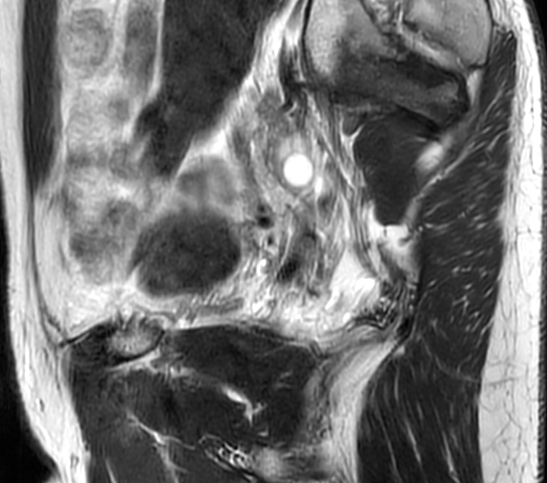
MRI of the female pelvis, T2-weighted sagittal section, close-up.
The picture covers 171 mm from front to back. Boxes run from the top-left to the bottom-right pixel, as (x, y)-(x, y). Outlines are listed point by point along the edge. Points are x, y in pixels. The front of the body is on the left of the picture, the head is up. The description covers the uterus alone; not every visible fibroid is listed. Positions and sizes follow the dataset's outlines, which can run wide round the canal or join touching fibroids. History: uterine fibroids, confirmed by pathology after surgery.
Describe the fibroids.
There is a 3.6 x 2.7 cm myoma. On T2 it is hypointense relative to the myometrium.
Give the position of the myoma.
Box (134, 208)-(239, 296).
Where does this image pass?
The plane lies through a fibroid, away from the endometrium.